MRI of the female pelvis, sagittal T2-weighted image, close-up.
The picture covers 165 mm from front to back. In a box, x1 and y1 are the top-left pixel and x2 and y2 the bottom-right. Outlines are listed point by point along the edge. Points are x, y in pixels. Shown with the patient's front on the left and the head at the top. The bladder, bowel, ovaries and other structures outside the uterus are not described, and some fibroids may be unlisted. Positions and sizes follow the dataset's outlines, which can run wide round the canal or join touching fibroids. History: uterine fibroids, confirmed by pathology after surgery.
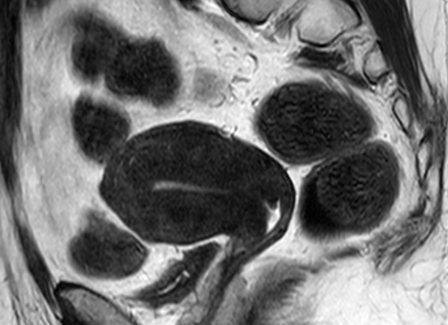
This image runs along the endocervical canal and up the endometrial canal. The uterus is anteverted. Size of the uterus in this plane: 7.0 x 4.6 cm, myomas included. This slice shows at least five myomas. Myoma 1: 9 x 6 mm, intramural, low in the posterior body, near the isthmus. Myoma 2: 8 x 7 mm, in the anterior body. Myoma 3: 6 x 6 mm, intramural, low in the anterior body, near the isthmus. Myoma 4: 6 x 5 mm, intramural, at the anterior fundus. Myoma 5: 3 x 3 mm.
The uterus with any fibroids occupies box x1=100 y1=121 x2=289 y2=244.
The endometrial canal lies at outline 159,180 203,186 207,189 231,190 224,193 193,192 186,189 152,192 155,181.
The endocervical canal occupies outline 265,202 270,209 273,209 273,211 269,214 266,206 264,205.
Myoma 1 is seen at box x1=185 y1=132 x2=208 y2=147.
Myoma 2 lies at box x1=168 y1=207 x2=187 y2=223.
Myoma 3: box x1=193 y1=211 x2=208 y2=225.
Myoma 4: box x1=144 y1=218 x2=158 y2=230.
Myoma 5 is seen at box x1=140 y1=201 x2=148 y2=206.